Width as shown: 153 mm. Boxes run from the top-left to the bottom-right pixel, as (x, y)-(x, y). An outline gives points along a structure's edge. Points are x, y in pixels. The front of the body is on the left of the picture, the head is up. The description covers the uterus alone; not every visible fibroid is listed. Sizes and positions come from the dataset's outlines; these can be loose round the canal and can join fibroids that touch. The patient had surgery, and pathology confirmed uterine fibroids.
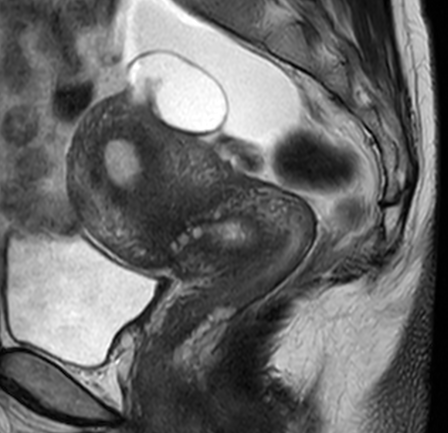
Pelvic MRI, sagittal T2-weighted image, magnified view.
This image runs through the body of the uterus and its endometrium.
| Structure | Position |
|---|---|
| whole uterus | box (64, 95)-(290, 276) |
| endocervical canal | box (173, 221)-(254, 253) |
| endometrial canal | box (106, 138)-(138, 188) |